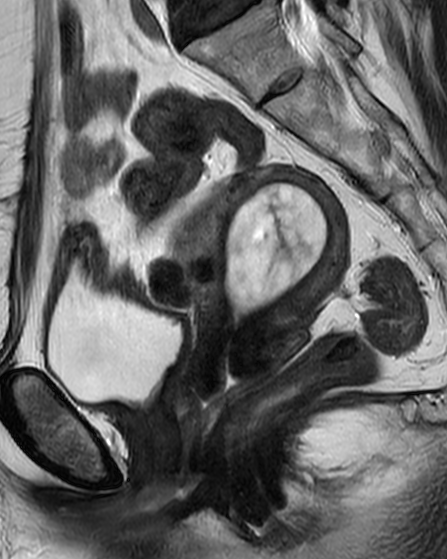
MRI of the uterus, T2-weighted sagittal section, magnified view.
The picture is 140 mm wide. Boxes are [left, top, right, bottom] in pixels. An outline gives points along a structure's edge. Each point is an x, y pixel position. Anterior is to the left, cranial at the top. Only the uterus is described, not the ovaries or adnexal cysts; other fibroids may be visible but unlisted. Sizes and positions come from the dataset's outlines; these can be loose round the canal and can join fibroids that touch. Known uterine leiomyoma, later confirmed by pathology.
This image runs along the endocervical canal and up the endometrial canal. At least two fibroids are seen. Fibroid 1 at (165, 276): 19 x 13 mm, intramural/subserosal, at the anterior isthmus, T2 hypointense to the myometrium. Fibroid 2 at (202, 268): 9 x 8 mm, in the anterior isthmus. Fibroid 1 bulges the serosal contour.